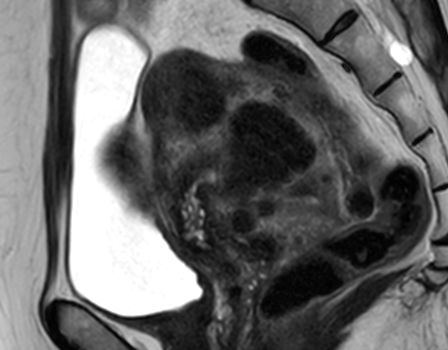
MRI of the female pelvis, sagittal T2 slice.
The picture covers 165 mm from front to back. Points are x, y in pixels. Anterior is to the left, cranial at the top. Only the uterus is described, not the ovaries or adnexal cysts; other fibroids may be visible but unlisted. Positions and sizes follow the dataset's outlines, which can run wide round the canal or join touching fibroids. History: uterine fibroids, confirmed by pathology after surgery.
The plane lies along the endocervical canal and up the endometrial canal. In this plane the uterus measures 9.9 x 7.9 cm, myomas included. This slice shows at least six myomas. Myoma 1: 3.8 x 3.5 cm, in the anterior body, T2 hypointense to the myometrium. Myoma 2: 2.3 x 1.8 cm, low in the anterior body, near the isthmus, T2 hypointense to the myometrium. Myoma 3: 1.4 x 1.1 cm, intramural, T2 hypointense to the myometrium. Myoma 4: 1.2 x 1.1 cm, intramural/subserosal, at the fundus, T2 hypointense to the myometrium. Myoma 5: 1.0 x 0.8 cm, in the posterior body, T2 hypointense to the myometrium. Myoma 6: 7 x 6 mm, submucosal.
The myometrium lies at (177, 159).
The endocervical canal is seen at (192, 210).
Endometrium: (313, 200).
Myoma 1 is seen at (269, 147).
Myoma 2 is seen at (204, 104).
Myoma 3 is seen at (262, 249).
Myoma 4 is seen at (361, 203).
Myoma 5: (243, 222).
Myoma 6 lies at (266, 208).